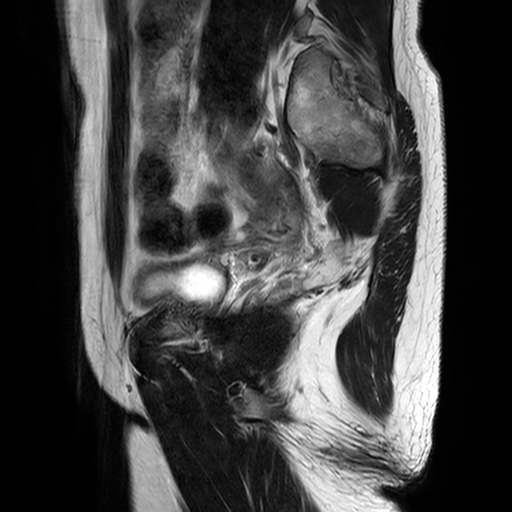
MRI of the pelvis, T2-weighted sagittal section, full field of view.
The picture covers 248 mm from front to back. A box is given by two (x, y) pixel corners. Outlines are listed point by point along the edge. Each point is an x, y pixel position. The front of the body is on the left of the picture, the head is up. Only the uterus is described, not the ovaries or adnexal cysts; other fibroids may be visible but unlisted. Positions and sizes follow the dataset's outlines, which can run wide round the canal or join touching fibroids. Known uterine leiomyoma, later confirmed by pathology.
The plane lies through the lateral part of the uterus, away from the endometrium.
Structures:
- Whole uterus: box (240, 149)-(303, 247)